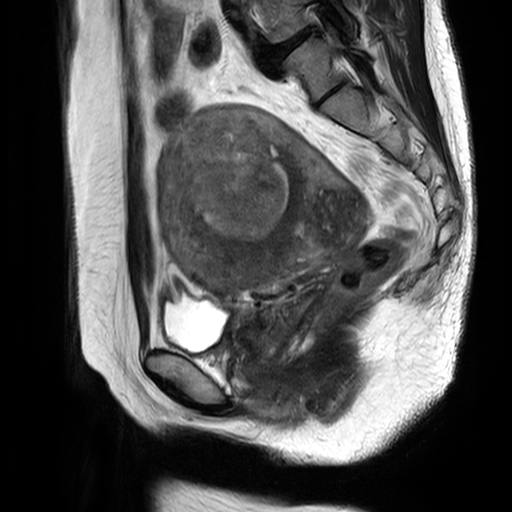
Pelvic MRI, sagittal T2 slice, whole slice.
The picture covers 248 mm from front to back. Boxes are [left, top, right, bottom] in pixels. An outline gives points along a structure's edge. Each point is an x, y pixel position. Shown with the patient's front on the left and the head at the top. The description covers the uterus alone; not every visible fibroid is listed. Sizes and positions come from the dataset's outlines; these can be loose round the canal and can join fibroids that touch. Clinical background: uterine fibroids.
This image runs through the body of the uterus and its endometrium. Three fibroids are recorded on this image. Fibroid 1: 6.0 x 4.5 cm, submucosal, T2 isointense to the myometrium. Fibroid 2: 3.0 x 2.9 cm, T2 hypointense to the myometrium. Fibroid 3: 2.7 x 1.8 cm, intramural, T2 isointense to the myometrium. Fibroid 1 borders the endometrium but lies partly within the myometrium.
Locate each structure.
The whole uterus is seen at box [156, 101, 373, 302].
Endometrium: outline 273,162 276,162 281,167 287,176 288,182 287,203 280,221 260,240 244,240 215,233 203,220 201,215 203,211 208,210 216,216 239,225 267,223 280,212 286,197 286,185 280,172 273,166.
Fibroid 1 lies at box [185, 115, 285, 224].
Fibroid 2 is seen at box [314, 189, 363, 244].
Fibroid 3 lies at box [229, 252, 283, 290].